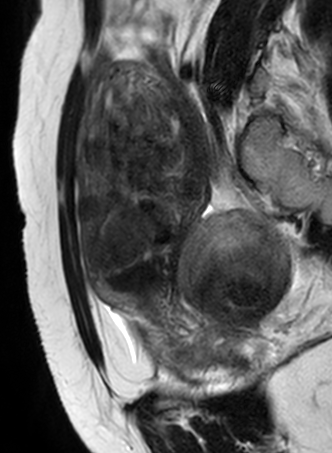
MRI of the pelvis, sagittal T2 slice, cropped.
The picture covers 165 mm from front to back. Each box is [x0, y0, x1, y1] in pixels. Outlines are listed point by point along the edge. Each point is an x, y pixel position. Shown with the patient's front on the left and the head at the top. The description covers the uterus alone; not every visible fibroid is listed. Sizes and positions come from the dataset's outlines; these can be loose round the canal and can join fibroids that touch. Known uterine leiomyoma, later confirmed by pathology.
The slice passes through the myometrium, with the endometrium out of plane. Two myomas are recorded on this image. Myoma 1: 101 x 62 mm, heterogeneous T2 signal. Myoma 2: 16 x 10 mm, intramural/subserosal, T2 hypointense to the myometrium.
Whole uterus: outline 111,62 135,62 181,82 194,97 207,135 209,201 182,240 178,315 164,326 136,317 98,295 84,260 79,216 82,185 75,146 87,90 98,71.
Myoma 1: outline 125,72 152,77 182,111 189,144 186,170 200,186 201,197 194,218 176,228 167,249 101,270 92,264 96,240 127,199 90,163 88,137 101,92.
Myoma 2 is seen at outline 94,193 98,200 98,207 95,215 90,219 82,221 79,216 80,201 83,197 93,195.